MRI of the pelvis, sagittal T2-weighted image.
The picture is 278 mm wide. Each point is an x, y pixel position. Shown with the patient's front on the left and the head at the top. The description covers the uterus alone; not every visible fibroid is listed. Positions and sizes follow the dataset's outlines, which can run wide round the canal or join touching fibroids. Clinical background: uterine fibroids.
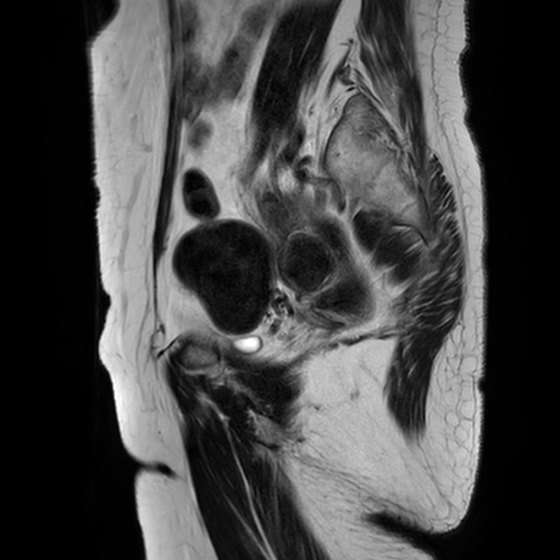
Findings: This image runs through the lateral part of the uterus, away from the endometrium. Four myomas are recorded on this image. Myoma 1: 5.9 x 4.8 cm. Myoma 2: 2.8 x 2.5 cm, intramural. Myoma 3: 2.6 x 1.8 cm, intramural. Myoma 4: 2.2 x 1.1 cm, intramural. All are hypointense to the myometrium on T2.
On this image:
- Myometrium: (285, 217)
- Myoma 1: (228, 264)
- Myoma 2: (308, 263)
- Myoma 3: (347, 298)
- Myoma 4: (330, 233)
Impression: Multiple uterine myomas, the largest 5.9 x 4.8 cm in this plane.